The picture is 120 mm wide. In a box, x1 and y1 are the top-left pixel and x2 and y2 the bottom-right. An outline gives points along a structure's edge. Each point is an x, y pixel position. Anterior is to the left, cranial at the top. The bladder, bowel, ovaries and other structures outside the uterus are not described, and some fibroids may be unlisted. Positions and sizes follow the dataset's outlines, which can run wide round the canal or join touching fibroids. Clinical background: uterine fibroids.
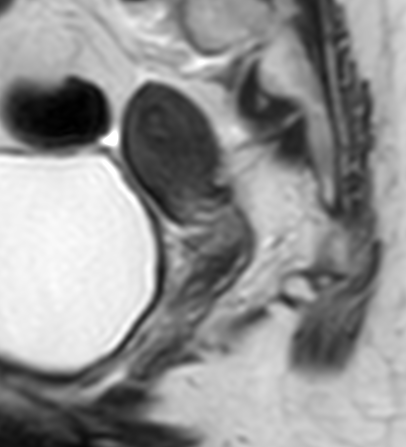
Pelvic MRI, sagittal T2 slice, magnified view.
The slice passes through the lateral part of the uterus, away from the endometrium.
Structures:
- Uterus: outline 145,85 186,97 212,128 219,150 212,178 229,186 229,202 214,222 176,222 128,164 126,116